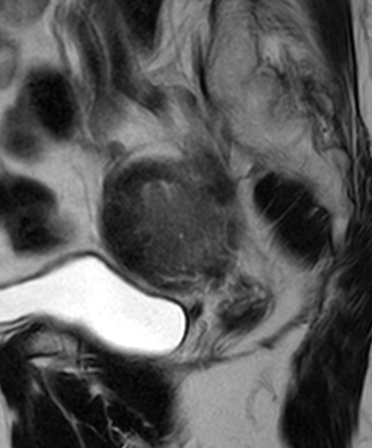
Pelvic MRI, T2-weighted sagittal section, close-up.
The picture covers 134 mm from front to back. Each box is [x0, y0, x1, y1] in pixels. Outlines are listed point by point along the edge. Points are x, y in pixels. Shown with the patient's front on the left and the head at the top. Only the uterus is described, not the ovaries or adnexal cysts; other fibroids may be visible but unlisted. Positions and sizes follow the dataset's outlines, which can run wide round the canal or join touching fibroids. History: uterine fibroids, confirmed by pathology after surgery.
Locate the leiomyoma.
Box [207, 173, 234, 206].
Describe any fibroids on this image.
There is a 12 x 10 mm leiomyoma at (223, 188). It is larger on neighboring slices. On T2 it is hypointense relative to the myometrium.
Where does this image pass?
Level: through the lateral part of the uterus, away from the endometrium.